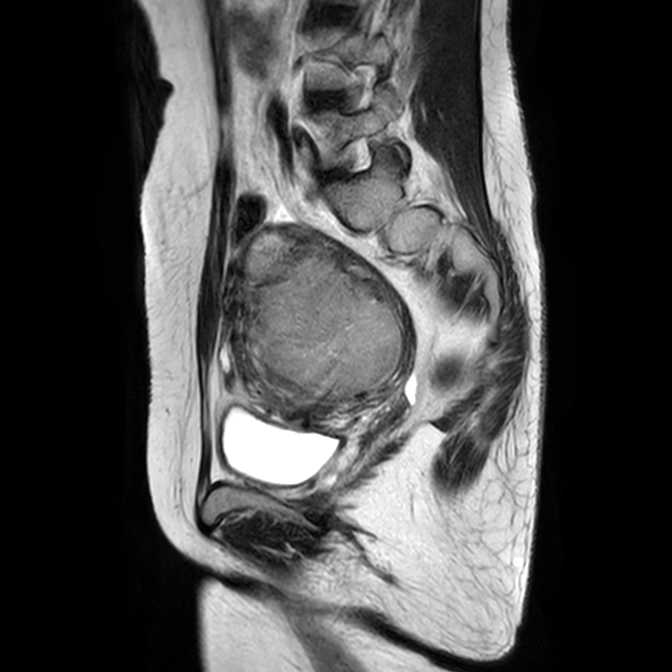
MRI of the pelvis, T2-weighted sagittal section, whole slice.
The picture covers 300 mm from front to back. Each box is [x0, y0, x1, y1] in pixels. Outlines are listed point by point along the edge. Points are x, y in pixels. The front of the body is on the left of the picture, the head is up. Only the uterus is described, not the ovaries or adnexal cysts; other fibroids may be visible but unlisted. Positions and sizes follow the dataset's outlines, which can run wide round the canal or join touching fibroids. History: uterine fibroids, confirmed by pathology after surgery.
The slice passes through the lateral part of the uterus. A myoma measures 88 x 70 mm. It has intermediate T2 signal.
[{"name": "uterus", "at": "outline 266,224 300,224 341,243 399,292 412,321 415,354 407,384 337,434 294,423 262,405 252,398 237,368 223,301 228,262 249,233"}, {"name": "myoma", "at": "outline 271,231 287,237 303,259 329,261 397,301 400,354 379,388 349,401 286,401 266,387 245,357 244,258 251,238"}]